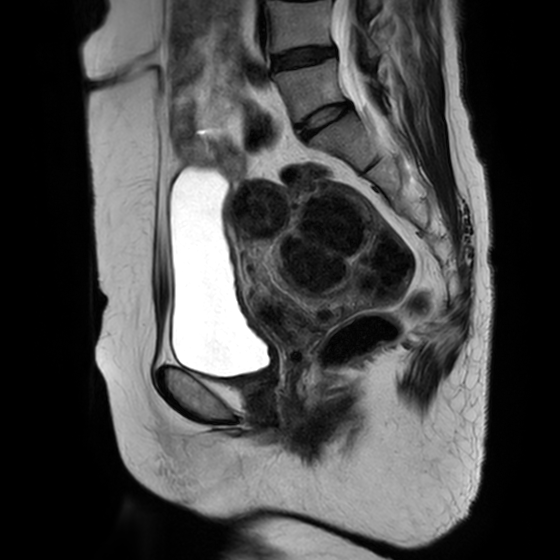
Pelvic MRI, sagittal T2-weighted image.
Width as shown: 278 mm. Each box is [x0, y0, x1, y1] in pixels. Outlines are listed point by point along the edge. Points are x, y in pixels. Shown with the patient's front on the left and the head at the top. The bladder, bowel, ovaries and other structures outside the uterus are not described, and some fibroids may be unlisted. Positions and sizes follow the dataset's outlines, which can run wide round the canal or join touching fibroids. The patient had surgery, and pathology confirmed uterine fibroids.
The plane lies through the myometrium beside the endometrial canal. This slice shows at least five fibroids. Fibroid 1 at (332, 220): 3.6 x 3.0 cm, intramural, T2 hypointense to the myometrium. Fibroid 2 at (261, 210): 3.2 x 2.9 cm, intramural/subserosal, T2 hypointense to the myometrium. Fibroid 3 at (310, 268): 3.7 x 2.4 cm, T2 hypointense to the myometrium. Fibroid 4 at (390, 262): 3.3 x 2.6 cm, T2 hypointense to the myometrium. Fibroid 5 at (323, 316): 9 x 7 mm, intramural.